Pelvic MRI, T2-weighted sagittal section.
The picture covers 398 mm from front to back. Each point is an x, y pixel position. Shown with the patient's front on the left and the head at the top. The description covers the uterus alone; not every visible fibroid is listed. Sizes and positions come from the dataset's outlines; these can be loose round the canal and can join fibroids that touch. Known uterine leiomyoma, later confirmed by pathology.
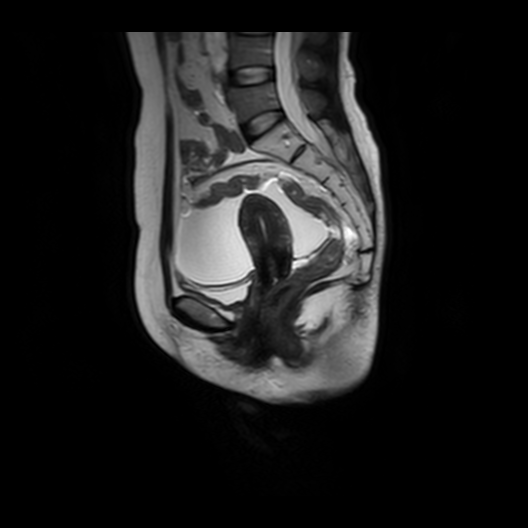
The slice passes along the endocervical canal and up the endometrial canal. In this plane the uterus measures 71 x 37 mm. There is a nabothian cyst of 5 mm.
The myometrium lies at (279, 244).
The endocervical canal is seen at (271, 262).
Endometrium: (260, 218).
The nabothian cyst is seen at (275, 279).